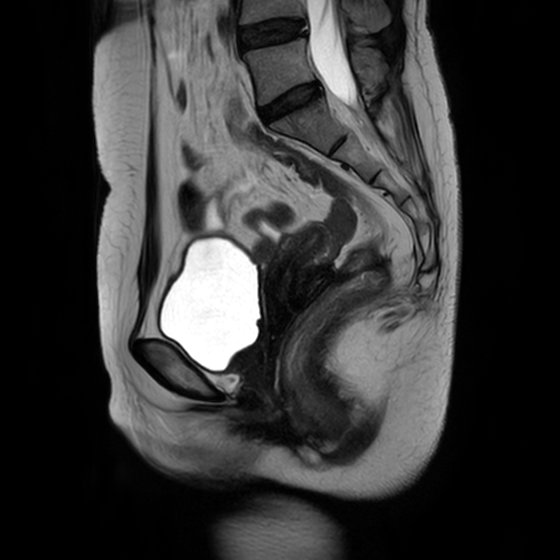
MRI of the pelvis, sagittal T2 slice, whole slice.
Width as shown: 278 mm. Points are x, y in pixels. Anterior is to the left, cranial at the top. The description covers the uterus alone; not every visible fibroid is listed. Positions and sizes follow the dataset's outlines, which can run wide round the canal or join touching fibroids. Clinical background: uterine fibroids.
Findings: This image runs along the endocervical canal and up the endometrial canal. An intramural/subserosal fibroid measures 8 x 6 mm.
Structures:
- Myometrium: (326, 249)
- Endocervical canal: (286, 280)
- Fibroid: (287, 242)
Impression: Intramural/subserosal uterine fibroid, 8 x 6 mm in this plane.